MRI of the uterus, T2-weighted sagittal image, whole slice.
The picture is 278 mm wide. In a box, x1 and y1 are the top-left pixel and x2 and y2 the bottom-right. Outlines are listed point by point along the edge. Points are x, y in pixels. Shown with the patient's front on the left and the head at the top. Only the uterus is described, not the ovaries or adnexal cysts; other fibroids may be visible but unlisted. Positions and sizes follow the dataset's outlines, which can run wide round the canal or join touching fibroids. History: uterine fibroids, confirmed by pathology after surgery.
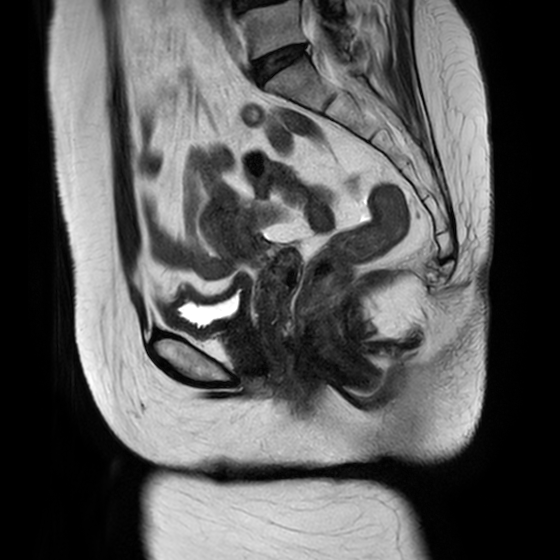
The plane lies through the lateral part of the uterus.
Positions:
- Uterus with any fibroids: box x1=199 y1=196 x2=270 y2=267